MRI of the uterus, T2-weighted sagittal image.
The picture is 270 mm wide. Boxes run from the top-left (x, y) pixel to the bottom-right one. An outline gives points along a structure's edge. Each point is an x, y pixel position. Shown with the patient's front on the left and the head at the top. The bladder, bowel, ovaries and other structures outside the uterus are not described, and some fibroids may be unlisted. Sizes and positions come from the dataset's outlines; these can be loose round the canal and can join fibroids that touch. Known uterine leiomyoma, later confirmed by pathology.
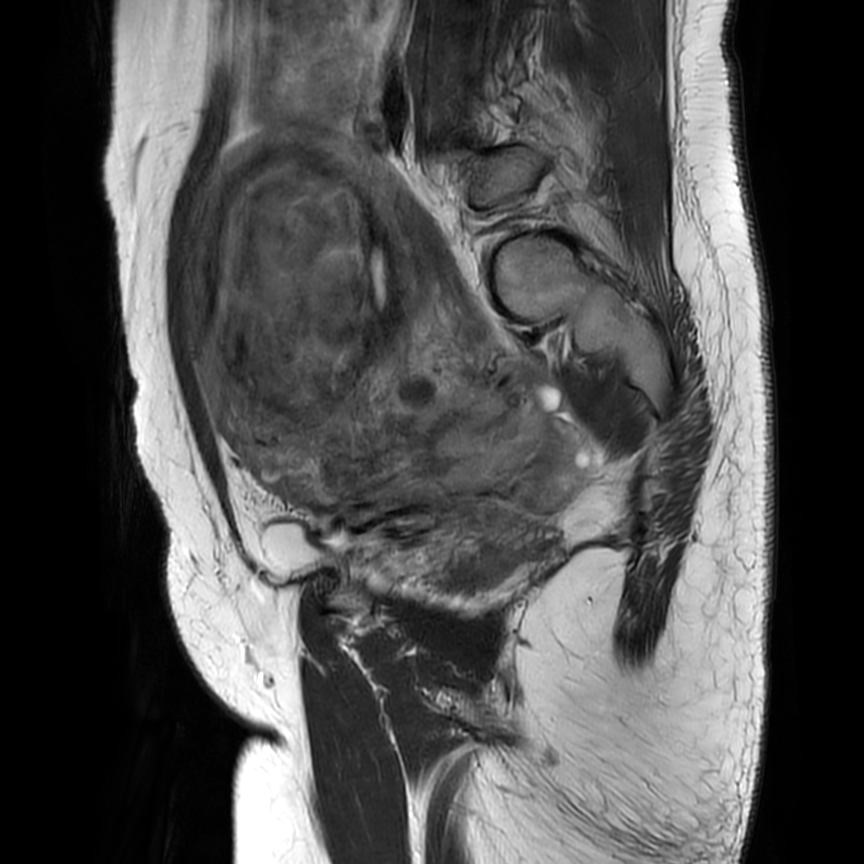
Level: through the lateral part of the uterus, away from the endometrium. At least two leiomyomas are seen. Leiomyoma 1: 85 x 57 mm, intramural, T2 isointense to the myometrium. Leiomyoma 2: 11 x 10 mm, intramural, T2 hypointense to the myometrium.
The whole uterus occupies box (188, 123) to (581, 525).
Leiomyoma 1 is seen at box (211, 154) to (390, 425).
Leiomyoma 2 occupies box (401, 374) to (433, 406).